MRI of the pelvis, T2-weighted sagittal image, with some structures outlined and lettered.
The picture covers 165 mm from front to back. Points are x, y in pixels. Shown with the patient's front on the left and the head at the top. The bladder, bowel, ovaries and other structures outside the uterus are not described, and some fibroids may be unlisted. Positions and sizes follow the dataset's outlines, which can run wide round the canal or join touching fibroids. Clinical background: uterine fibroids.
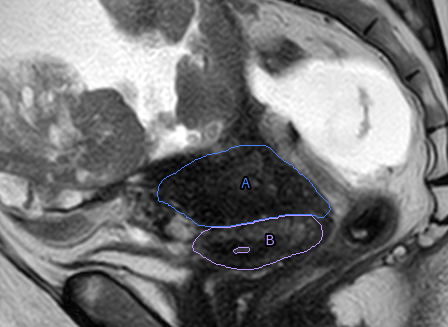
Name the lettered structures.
A: leiomyoma
B: myometrium
The plane lies through the isthmus, with most of the endometrium out of plane. There is a 64 x 33 mm subserosal leiomyoma. More than half of it projects beyond the myometrium.